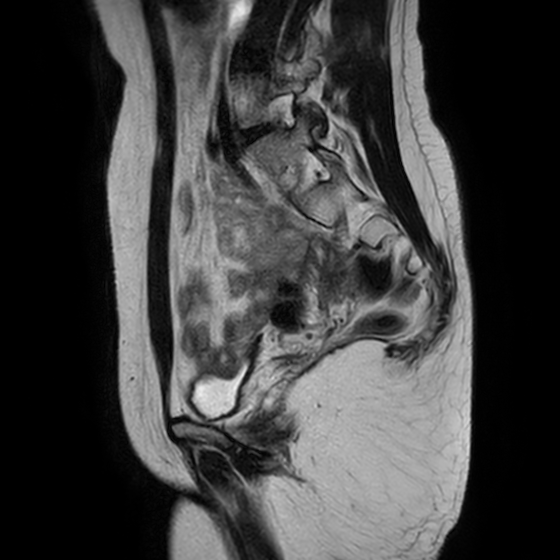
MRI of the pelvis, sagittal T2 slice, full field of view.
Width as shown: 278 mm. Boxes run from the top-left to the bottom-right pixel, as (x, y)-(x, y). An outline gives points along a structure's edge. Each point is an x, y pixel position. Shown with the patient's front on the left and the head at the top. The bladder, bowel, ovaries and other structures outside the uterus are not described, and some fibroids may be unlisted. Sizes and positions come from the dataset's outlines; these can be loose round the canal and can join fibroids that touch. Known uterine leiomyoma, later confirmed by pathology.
The plane lies through the lateral part of the uterus, away from the endometrium. Two fibroids are recorded on this image. Fibroid 1: 17 x 16 mm. Fibroid 2: 12 x 7 mm, subserosal. Both are hypointense to the myometrium on T2.
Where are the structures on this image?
The uterus is seen at box (270, 235)-(356, 336).
Fibroid 1: box (270, 300)-(299, 332).
Fibroid 2 is seen at box (279, 283)-(302, 296).